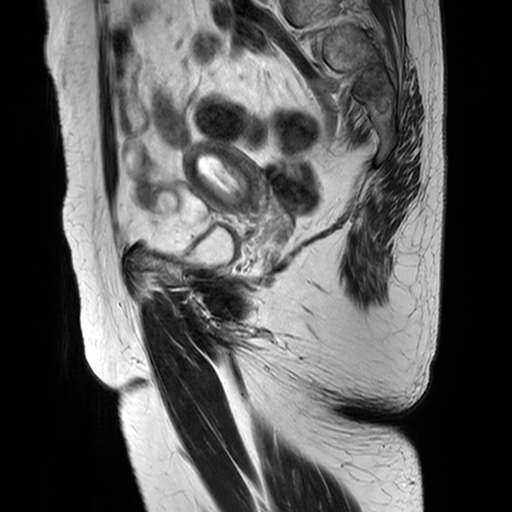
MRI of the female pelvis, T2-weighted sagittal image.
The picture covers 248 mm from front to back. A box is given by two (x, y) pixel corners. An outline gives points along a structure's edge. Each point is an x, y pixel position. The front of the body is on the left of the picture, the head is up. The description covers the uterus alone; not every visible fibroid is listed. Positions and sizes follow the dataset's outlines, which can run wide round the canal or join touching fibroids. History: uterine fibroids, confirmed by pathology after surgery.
Findings: Level: through the endometrial canal. There is a 33 x 25 mm subserosal leiomyoma off the posterior isthmus. More than half of it projects beyond the myometrium. This slice cuts it off-center. It has heterogeneous T2 signal. The endometrium is about 10 mm thick on this image.
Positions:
- Whole uterus: box (183, 140)-(321, 214)
- Endometrial canal: box (197, 155)-(245, 202)
- Leiomyoma: box (263, 161)-(321, 214)
Impression: Subserosal uterine leiomyoma, 33 x 25 mm in this plane.